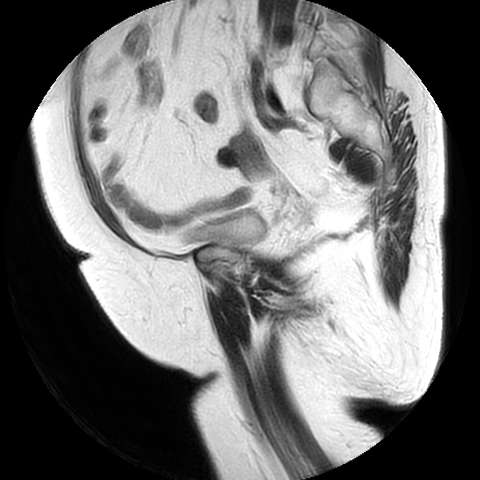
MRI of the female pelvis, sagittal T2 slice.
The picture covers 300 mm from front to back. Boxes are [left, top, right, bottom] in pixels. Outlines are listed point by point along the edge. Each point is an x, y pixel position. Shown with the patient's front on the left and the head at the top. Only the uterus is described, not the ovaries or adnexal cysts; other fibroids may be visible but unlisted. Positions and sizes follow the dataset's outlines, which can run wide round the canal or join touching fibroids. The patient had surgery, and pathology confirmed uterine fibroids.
Level: through the lateral part of the uterus, away from the endometrium. A subserosal myoma measures 1.5 x 1.4 cm. More than half of it projects beyond the myometrium. On T2 it is hypointense relative to the myometrium.
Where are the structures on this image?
The whole uterus is seen at outline 238,134 251,135 257,139 262,149 272,162 274,170 271,174 248,178 244,175 237,164 232,167 225,168 221,167 217,163 217,151 223,147 226,147 229,144 230,138 233,135.
The myoma occupies outline 223,147 227,147 236,153 237,162 234,166 225,168 221,167 217,163 216,160 217,151.